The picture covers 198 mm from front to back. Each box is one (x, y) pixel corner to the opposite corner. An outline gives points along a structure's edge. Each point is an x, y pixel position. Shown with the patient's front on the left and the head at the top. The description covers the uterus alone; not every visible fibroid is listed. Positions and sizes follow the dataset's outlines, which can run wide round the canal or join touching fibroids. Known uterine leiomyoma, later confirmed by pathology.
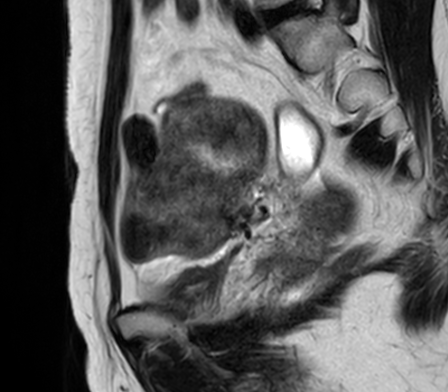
MRI of the uterus, T2-weighted sagittal image, close-up.
The plane lies through the lateral part of the uterus. Four fibroids are recorded on this image. Fibroid 1: 3.4 x 2.4 cm, intramural, T2 isointense to the myometrium. Fibroid 2: 2.5 x 2.0 cm. Fibroid 3: 2.6 x 1.6 cm, T2 hypointense to the myometrium. Fibroid 4: 2.3 x 1.4 cm, intramural/subserosal, T2 hypointense to the myometrium.
[{"name": "uterus (part 1)", "at": "box (121, 97) to (268, 263)"}, {"name": "uterus (part 2)", "at": "outline 328,183 346,185 357,199 357,220 350,232 339,233 327,245 316,269 306,275 286,278 273,267 259,269 260,261 281,249 297,232 299,207 306,197"}, {"name": "fibroid 1", "at": "box (182, 109) to (255, 161)"}, {"name": "fibroid 2", "at": "box (299, 190) to (354, 235)"}, {"name": "fibroid 3", "at": "box (122, 113) to (160, 169)"}, {"name": "fibroid 4", "at": "box (121, 213) to (149, 263)"}]